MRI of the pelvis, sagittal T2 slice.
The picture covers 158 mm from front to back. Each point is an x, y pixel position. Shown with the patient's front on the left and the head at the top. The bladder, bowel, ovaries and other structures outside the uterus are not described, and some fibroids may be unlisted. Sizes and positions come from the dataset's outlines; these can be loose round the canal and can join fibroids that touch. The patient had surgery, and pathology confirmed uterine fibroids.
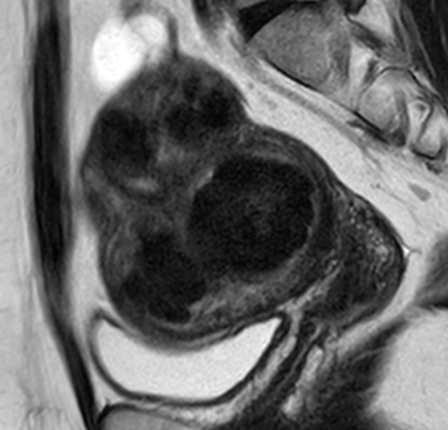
Level: through the body of the uterus and its endometrium. At least four leiomyomas are seen. Leiomyoma 1: 78 x 43 mm, T2 hypointense to the myometrium. Leiomyoma 2: 23 x 17 mm, at the posterior fundus, T2 hypointense to the myometrium. Leiomyoma 3: 24 x 17 mm, in the posterior uterine body, T2 hypointense to the myometrium. Leiomyoma 4: 10 x 6 mm, intramural, high in the posterior body, near the fundus.
Myometrium: (346, 229).
The endometrium lies at (149, 183).
Leiomyoma 1: (256, 214).
Leiomyoma 2: (124, 136).
Leiomyoma 3 lies at (214, 110).
Leiomyoma 4 lies at (193, 84).